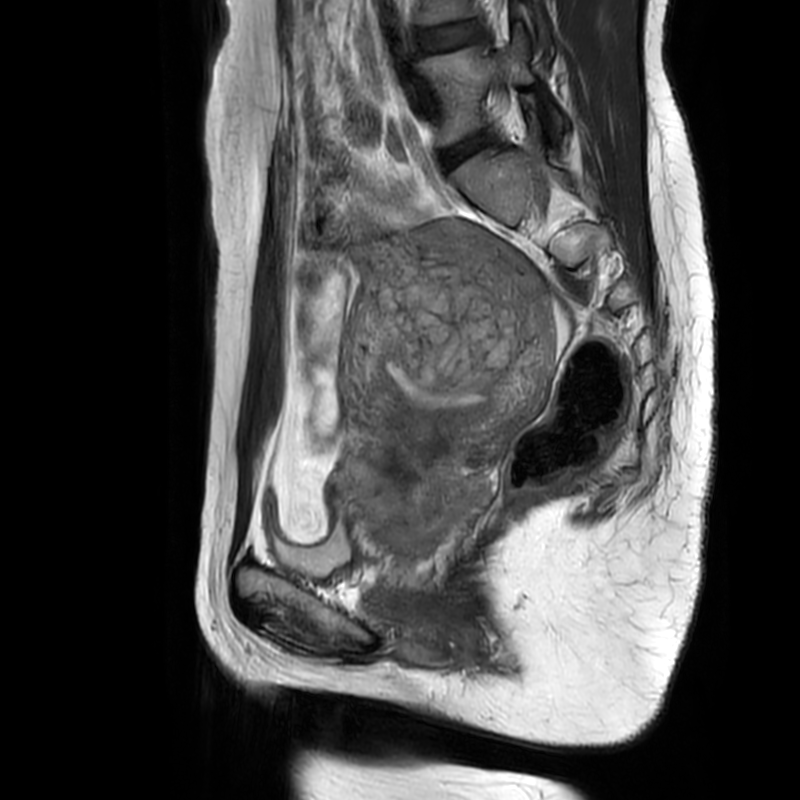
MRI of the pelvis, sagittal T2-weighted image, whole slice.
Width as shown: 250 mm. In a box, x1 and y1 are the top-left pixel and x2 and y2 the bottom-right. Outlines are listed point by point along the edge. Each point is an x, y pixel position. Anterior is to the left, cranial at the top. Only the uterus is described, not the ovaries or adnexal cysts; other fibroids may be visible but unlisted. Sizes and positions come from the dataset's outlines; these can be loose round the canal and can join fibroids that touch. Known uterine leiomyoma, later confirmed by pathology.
The plane lies through the body of the uterus and its endometrium. This slice shows at least two myomas. Myoma 1: 6.3 x 4.4 cm, transmural (submucosal/subserosal), T2 isointense to the myometrium. Myoma 2: 2.1 x 1.4 cm, T2 hypointense to the myometrium.
[{"name": "uterus", "at": "outline 448,219 481,224 541,268 554,317 554,369 537,413 510,439 499,463 466,474 469,493 453,515 416,537 379,536 353,511 344,476 348,425 340,364 357,283 351,246"}, {"name": "endometrial canal", "at": "outline 389,362 395,364 429,393 441,397 481,394 485,400 442,407 422,405 398,383 388,367"}, {"name": "myoma 1", "at": "outline 393,235 425,253 484,262 518,295 526,339 489,391 429,392 376,349 367,321 371,283 351,246"}, {"name": "myoma 2", "at": "outline 379,446 403,449 414,456 424,477 424,487 418,496 401,498 382,484 369,457 370,451"}]